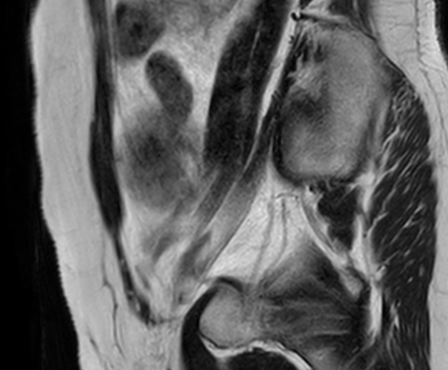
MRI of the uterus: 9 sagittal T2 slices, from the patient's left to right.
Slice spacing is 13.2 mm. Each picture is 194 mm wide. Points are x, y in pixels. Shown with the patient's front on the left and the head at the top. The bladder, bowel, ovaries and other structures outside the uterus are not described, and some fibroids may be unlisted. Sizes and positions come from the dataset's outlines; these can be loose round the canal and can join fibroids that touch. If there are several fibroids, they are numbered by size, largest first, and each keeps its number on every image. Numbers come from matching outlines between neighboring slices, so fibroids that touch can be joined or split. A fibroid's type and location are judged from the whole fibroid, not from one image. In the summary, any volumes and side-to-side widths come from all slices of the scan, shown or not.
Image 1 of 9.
The plane lies through fibroid tissue at the edge of the uterus. One leiomyoma is recorded on this image. Leiomyoma 1: 43 x 34 mm, in the posterior body and fundus. Points: leiomyoma 1 (163, 164).
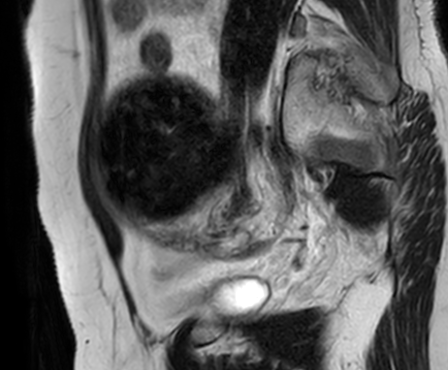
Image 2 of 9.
The plane lies through the left lateral part of the uterus. At least one leiomyoma is seen. Leiomyoma 1: 78 x 64 mm, in the posterior body and fundus, T2 hypointense to the myometrium. Points: myometrium (204, 227), leiomyoma 1 (161, 148).
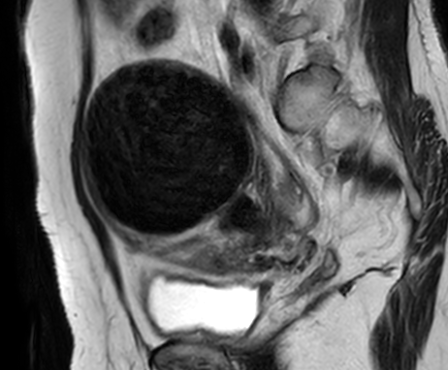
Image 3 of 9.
Level: through the left lateral part of the uterus. Two leiomyomas are recorded on this image. Leiomyoma 1: 78 x 74 mm, in the posterior body and fundus. Leiomyoma 5: 20 x 17 mm, in the posterior body. Both are hypointense to the myometrium on T2. Points: myometrium (281, 245), leiomyoma 1 (166, 149), leiomyoma 5 (247, 214).
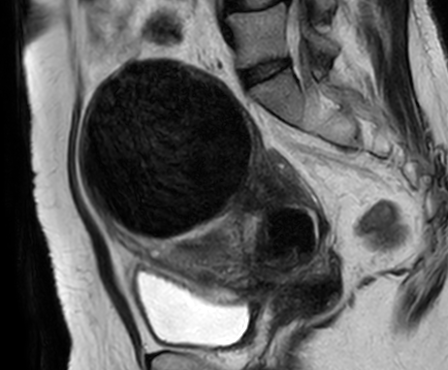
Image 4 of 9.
The slice passes through the myometrium beside the endometrial canal. At least two leiomyomas are seen. Leiomyoma 1: 78 x 76 mm, in the posterior body and fundus. Leiomyoma 3: 35 x 29 mm, intramural/subserosal, in the posterior body just above the isthmus. Both are T2 hypointense to the myometrium. Points: myometrium (219, 251), leiomyoma 1 (162, 148), leiomyoma 3 (286, 235).
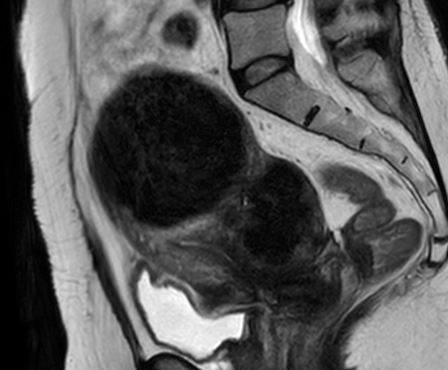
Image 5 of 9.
This image runs along the endocervical canal and up the endometrial canal. At least three leiomyomas are seen. Leiomyoma 1: 68 x 67 mm, in the posterior body and fundus. Leiomyoma 3: 46 x 42 mm, intramural/subserosal, low in the posterior body, near the isthmus. Leiomyoma 6: 17 x 13 mm, intramural, in the anterior body just above the isthmus. All are T2 hypointense to the myometrium. Points: myometrium (196, 265), endocervical canal (318, 294), endometrium (216, 249), leiomyoma 1 (167, 150), leiomyoma 3 (279, 222), leiomyoma 6 (213, 297).
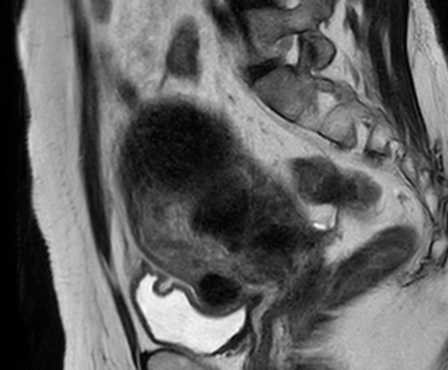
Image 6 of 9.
Level: through the right lateral part of the uterus. This slice shows at least four leiomyomas. Leiomyoma 1: 50 x 42 mm, in the posterior body and fundus, T2 hypointense to the myometrium. Leiomyoma 2: 35 x 27 mm, intramural/subserosal, in the right lateral body, T2 hypointense to the myometrium. Leiomyoma 3: 35 x 22 mm, low in the posterior body, near the isthmus. Leiomyoma 6: 20 x 16 mm, intramural, in the anterior body just above the isthmus, T2 hypointense to the myometrium. Points: myometrium (159, 221), leiomyoma 1 (179, 149), leiomyoma 2 (225, 215), leiomyoma 3 (296, 244), leiomyoma 6 (219, 292).
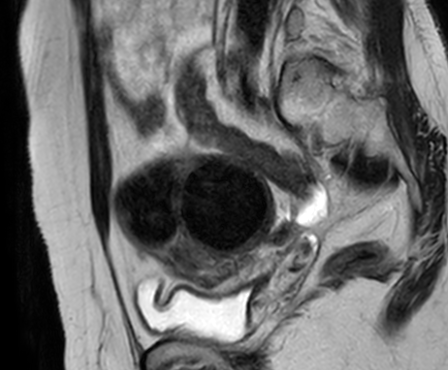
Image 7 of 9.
This image runs through the right lateral part of the uterus. This slice shows at least two leiomyomas. Leiomyoma 2: 40 x 37 mm, intramural/subserosal, in the right lateral uterine body. Leiomyoma 4: 36 x 30 mm, intramural/subserosal, at the right lateral fundus. Both are T2 hypointense to the myometrium. Points: myometrium (195, 262), leiomyoma 2 (223, 205), leiomyoma 4 (150, 198).
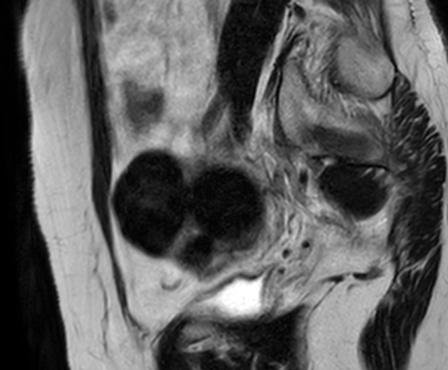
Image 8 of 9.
Level: through the right lateral part of the uterus, away from the endometrium. This slice shows at least two leiomyomas. Leiomyomas 2 and 4: 66 x 50 mm together, as they touch, T2 hypointense to the myometrium. Points: myometrium (193, 170), leiomyomas 2 and 4 (152, 199).
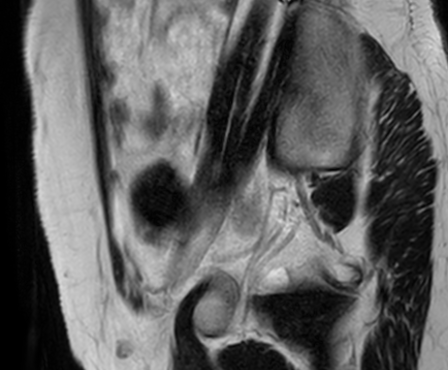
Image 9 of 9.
The slice passes through fibroid tissue at the edge of the uterus. One leiomyoma is recorded on this image. Leiomyoma 4: 29 x 25 mm, intramural/subserosal, at the right lateral fundus, T2 hypointense to the myometrium. Points: leiomyoma 4 (158, 195).
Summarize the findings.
- With any fibroids the uterus measures about 139 x 80 x 119 mm (two sagittal diameters x width) and 510 mL.
- At least seven leiomyomas are recorded.
- Leiomyoma 1, the largest (image 4): 78 x 76 x 73 mm, in the posterior body and fundus, T2 hypointense to the myometrium.
- Leiomyoma 2 (image 7): 40 x 37 x 40 mm, intramural/subserosal, in the right lateral body, T2 hypointense to the myometrium.
- Leiomyoma 3 (image 5): 46 x 42 x 40 mm, intramural/subserosal, in the posterior body just above the isthmus, T2 hypointense to the myometrium.
- The leiomyomas together take up about 340 mL.